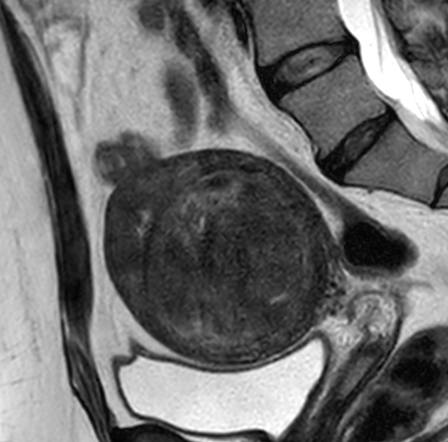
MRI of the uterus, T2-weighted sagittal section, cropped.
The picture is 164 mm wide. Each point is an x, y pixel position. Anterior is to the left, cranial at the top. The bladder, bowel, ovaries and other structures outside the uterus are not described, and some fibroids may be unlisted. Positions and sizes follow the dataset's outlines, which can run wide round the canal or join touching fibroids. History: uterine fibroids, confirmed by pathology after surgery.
The slice passes through the lateral part of the uterus. There is a 6.6 x 6.3 cm leiomyoma. It is heterogeneous on T2, with areas of lower and higher signal.